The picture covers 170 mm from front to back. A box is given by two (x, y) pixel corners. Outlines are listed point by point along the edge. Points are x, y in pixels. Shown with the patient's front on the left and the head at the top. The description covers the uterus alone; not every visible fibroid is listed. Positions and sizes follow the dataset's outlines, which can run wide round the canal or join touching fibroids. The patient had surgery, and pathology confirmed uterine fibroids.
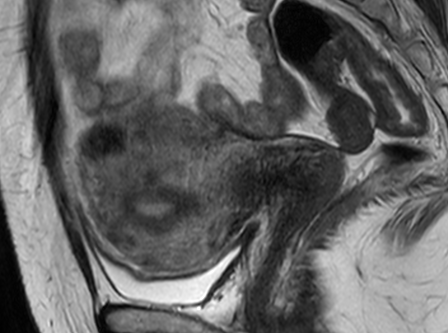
MRI of the pelvis, T2-weighted sagittal section, close-up.
This image runs through the endometrial canal. At least three leiomyomas are seen. Leiomyoma 1 at (94, 139): 2.0 x 1.4 cm, intramural/subserosal, at the posterior fundus, T2 hypointense to the myometrium. Leiomyoma 2 at (140, 144): 1.0 x 0.8 cm, intramural, high in the posterior body, near the fundus, T2 isointense to the myometrium. Leiomyoma 3 at (150, 176): 6 x 4 mm, intramural, in the posterior body just below the fundus.